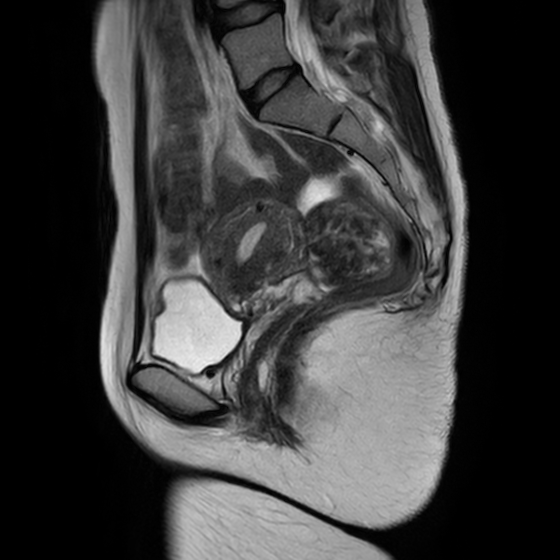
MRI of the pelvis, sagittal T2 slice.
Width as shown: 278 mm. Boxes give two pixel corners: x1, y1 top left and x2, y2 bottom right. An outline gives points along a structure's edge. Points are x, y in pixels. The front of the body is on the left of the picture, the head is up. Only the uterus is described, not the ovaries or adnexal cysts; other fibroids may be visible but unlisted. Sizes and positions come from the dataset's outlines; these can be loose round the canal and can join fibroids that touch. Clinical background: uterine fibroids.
The plane lies through the endometrial canal. There is a 5.1 x 4.9 cm subserosal myoma off the posterior body and fundus. It has heterogeneous T2 signal. The endometrium is about 7 mm thick on this image.
The uterus with any fibroids occupies box x1=200 y1=196 x2=393 y2=304.
The endometrial canal is seen at outline 260,221 266,224 266,228 250,255 238,266 236,260 238,245 245,233.
Myoma: box x1=305 y1=196 x2=393 y2=292.